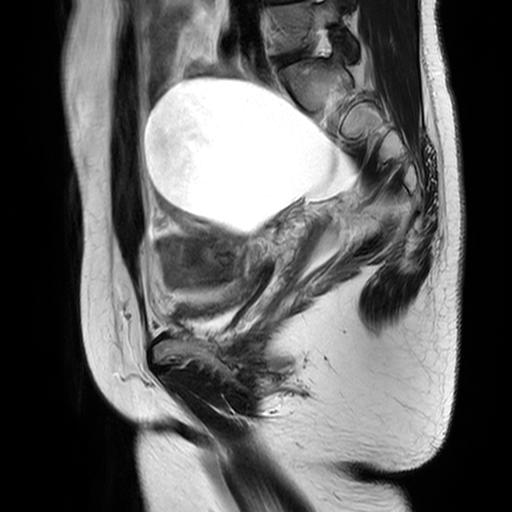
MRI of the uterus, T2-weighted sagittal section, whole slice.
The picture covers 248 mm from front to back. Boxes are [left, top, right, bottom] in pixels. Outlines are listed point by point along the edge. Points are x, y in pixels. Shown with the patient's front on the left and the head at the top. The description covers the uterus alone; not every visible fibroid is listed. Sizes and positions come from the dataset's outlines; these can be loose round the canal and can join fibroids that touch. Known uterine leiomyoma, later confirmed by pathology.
Level: through the lateral part of the uterus, away from the endometrium. An intramural myoma measures 13 x 11 mm. It is hypointense to the myometrium on T2.
[{"name": "whole uterus", "at": "box [156, 236, 243, 288]"}, {"name": "myoma", "at": "box [182, 246, 206, 268]"}]